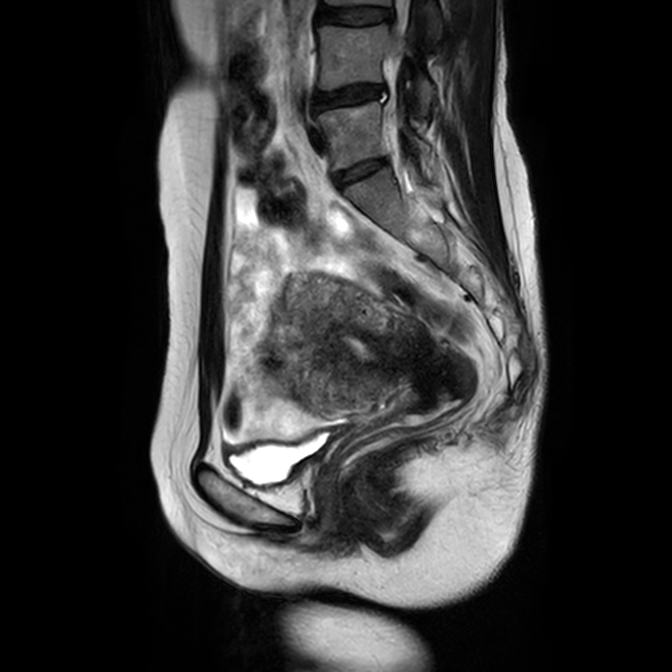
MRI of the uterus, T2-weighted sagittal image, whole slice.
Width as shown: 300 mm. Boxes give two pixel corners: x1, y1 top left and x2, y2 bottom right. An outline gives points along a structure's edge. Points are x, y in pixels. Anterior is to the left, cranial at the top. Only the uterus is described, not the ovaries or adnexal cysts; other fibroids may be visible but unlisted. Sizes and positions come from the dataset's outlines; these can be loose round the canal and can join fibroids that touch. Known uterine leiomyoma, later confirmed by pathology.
Level: through the body of the uterus and its endometrium. A 1.2 x 0.9 cm fibroid is seen in the anterior fundus at (272, 361). It is larger on neighboring slices. On T2 it is hypointense relative to the myometrium.